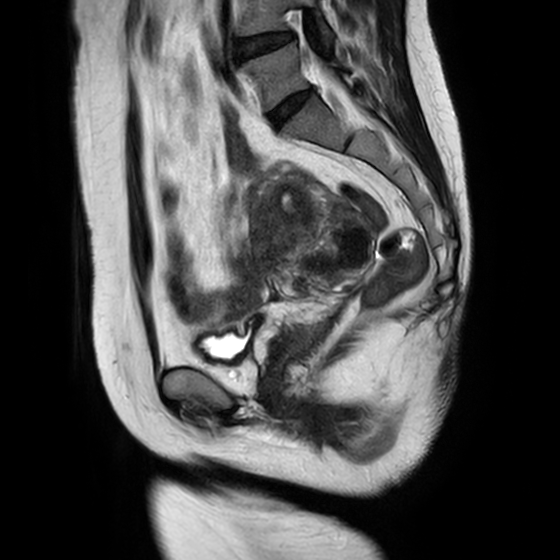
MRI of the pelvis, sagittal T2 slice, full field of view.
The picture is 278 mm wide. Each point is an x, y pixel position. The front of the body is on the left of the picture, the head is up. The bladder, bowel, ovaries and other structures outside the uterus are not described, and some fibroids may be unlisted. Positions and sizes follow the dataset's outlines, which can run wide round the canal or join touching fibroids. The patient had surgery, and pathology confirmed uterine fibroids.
The plane lies through the endometrial canal. At least three myomas are seen. Myoma 1: 2.4 x 2.3 cm, intramural, in the posterior body, T2 hypointense to the myometrium. Myoma 2: 1.7 x 1.2 cm, intramural, T2 hypointense to the myometrium. Myoma 3: 9 x 8 mm, intramural.
The myometrium is seen at (279, 241).
The endometrial canal lies at (287, 205).
Myoma 1: (355, 245).
Myoma 2 lies at (317, 262).
Myoma 3 is seen at (301, 283).